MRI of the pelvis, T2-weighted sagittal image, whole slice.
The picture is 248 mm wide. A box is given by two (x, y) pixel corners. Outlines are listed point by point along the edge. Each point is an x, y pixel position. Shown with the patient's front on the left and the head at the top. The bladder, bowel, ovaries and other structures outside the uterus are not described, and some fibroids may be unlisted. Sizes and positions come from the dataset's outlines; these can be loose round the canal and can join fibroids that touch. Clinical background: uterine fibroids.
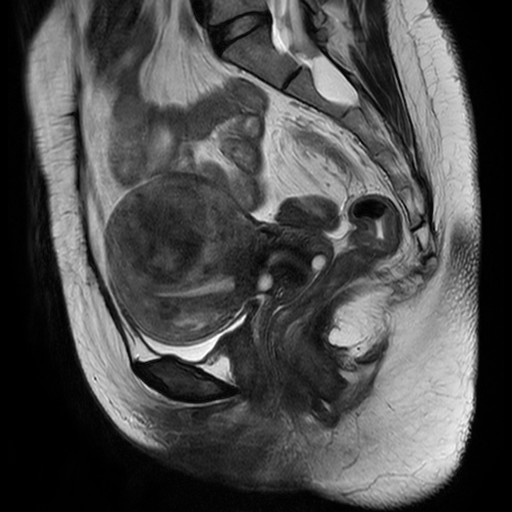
This image runs along the endocervical canal and up the endometrial canal. The uterus lies anteverted. In this plane the uterus measures 109 x 80 mm, myomas included. This slice shows at least two myomas. Myoma 1 at (163, 247): 42 x 37 mm, intramural, in the posterior body just below the fundus. Myoma 2 at (169, 310): 10 x 10 mm, in the anterior fundus. Both are T2 hypointense to the myometrium. There are nabothian cysts, up to 10 mm.